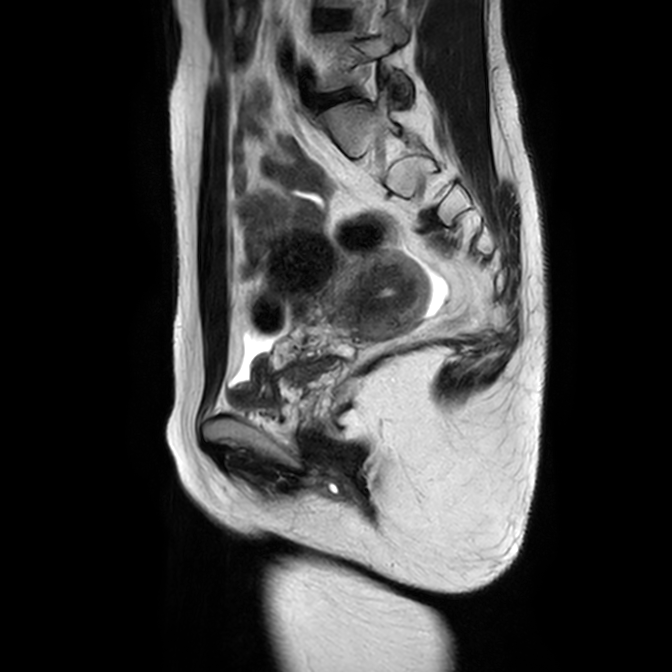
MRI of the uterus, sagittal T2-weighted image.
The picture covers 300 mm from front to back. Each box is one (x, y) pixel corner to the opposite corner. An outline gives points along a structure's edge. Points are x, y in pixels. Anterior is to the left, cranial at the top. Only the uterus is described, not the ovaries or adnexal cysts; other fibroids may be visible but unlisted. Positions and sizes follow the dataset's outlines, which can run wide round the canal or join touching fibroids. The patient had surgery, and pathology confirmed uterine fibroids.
The slice passes through the myometrium, at the margin of the endometrial canal. There is a 3.3 x 3.0 cm subserosal myoma off the anterior body. More than half of it projects beyond the myometrium. It is larger on neighboring slices. It is hypointense to the myometrium on T2.
The whole uterus occupies outline 297,229 324,236 354,258 380,250 410,255 430,285 423,320 386,339 345,339 309,294 280,291 268,281 273,242.
The endometrial canal occupies outline 386,289 393,289 394,294 387,294 378,298 372,299 377,297.
The myoma lies at outline 297,229 324,236 335,253 331,275 312,294 280,291 268,281 273,242.